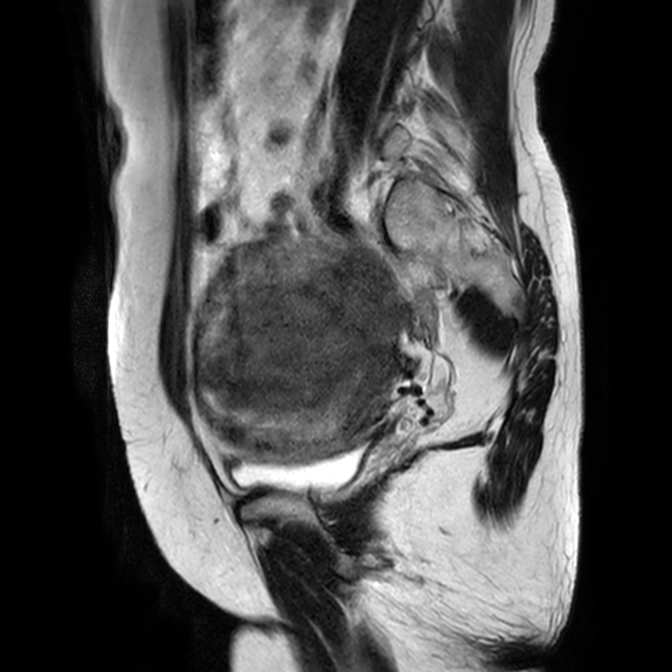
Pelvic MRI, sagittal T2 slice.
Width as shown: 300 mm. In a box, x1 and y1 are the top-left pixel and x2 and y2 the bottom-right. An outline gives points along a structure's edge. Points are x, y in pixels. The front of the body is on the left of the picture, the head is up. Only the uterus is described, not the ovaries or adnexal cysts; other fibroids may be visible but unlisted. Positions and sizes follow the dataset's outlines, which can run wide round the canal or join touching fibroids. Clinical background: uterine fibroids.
Findings: This image runs through the lateral part of the uterus. A fibroid measures 75 x 61 mm. It is T2 isointense to the myometrium.
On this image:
- Uterus: outline 284,233 350,235 385,258 407,291 408,353 401,376 376,416 346,441 313,449 238,449 216,437 199,411 194,313 205,282 225,254 245,240
- Fibroid: outline 273,288 300,289 323,298 340,322 354,325 362,335 360,371 347,394 301,419 244,417 218,404 202,386 212,334 224,313 240,299
Impression: Uterine fibroid, 75 x 61 mm in this plane.